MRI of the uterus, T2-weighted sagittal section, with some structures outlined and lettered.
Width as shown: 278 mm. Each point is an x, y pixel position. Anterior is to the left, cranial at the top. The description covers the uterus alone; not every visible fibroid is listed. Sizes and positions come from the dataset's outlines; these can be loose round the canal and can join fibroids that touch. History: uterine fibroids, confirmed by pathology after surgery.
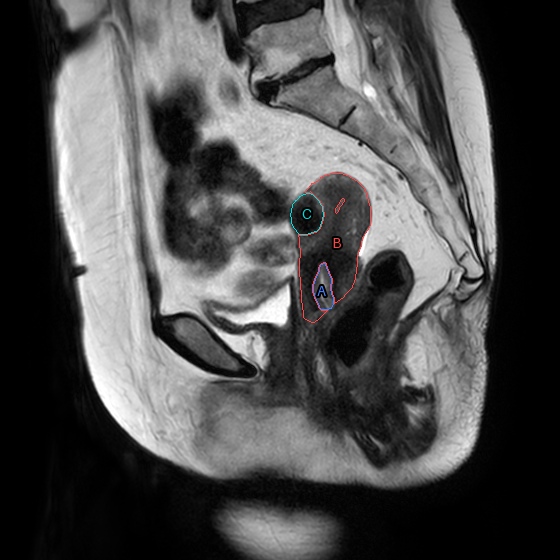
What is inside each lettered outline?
A: endocervical canal
B: myometrium and cervical stroma
C: myoma
Level: through the endocervical canal and the edge of the endometrial canal. There is a 2.2 x 1.7 cm intramural/subserosal myoma at (307, 214). It is heterogeneous on T2, with areas of lower and higher signal.